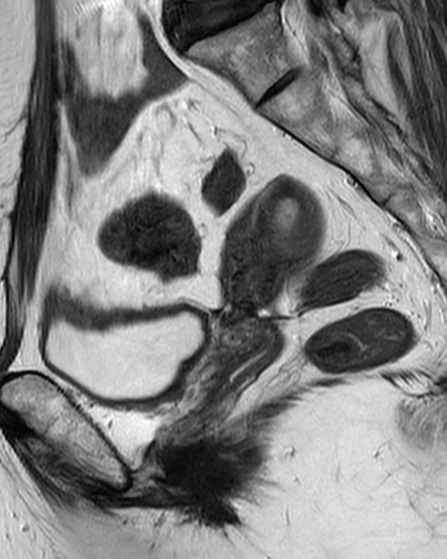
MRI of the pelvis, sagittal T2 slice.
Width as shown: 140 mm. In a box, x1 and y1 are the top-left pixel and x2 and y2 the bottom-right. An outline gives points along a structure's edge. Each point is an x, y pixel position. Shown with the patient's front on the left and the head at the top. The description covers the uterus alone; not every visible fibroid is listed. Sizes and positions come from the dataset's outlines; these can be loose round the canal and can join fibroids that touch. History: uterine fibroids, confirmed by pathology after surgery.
This image runs through the body of the uterus and its endometrium.
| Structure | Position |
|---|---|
| uterus | box x1=219 y1=174 x2=325 y2=315 |
| endometrium | box x1=273 y1=199 x2=298 y2=233 |